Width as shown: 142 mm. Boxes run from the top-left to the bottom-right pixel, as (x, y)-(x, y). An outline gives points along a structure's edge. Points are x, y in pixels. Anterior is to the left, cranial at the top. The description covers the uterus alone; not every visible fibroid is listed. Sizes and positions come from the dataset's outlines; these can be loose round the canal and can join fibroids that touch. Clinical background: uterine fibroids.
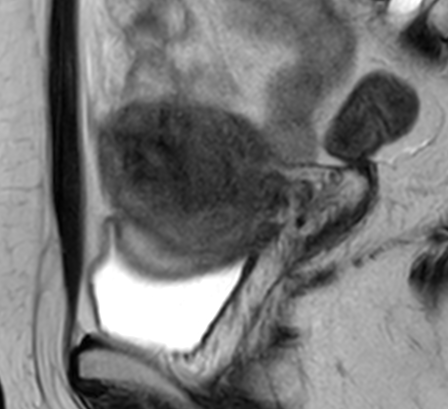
MRI of the uterus, T2-weighted sagittal section, close-up.
This image runs through the edge of the endometrial canal.
The whole uterus is seen at box (100, 102)-(285, 252).
Endometrium: box (146, 149)-(161, 165).